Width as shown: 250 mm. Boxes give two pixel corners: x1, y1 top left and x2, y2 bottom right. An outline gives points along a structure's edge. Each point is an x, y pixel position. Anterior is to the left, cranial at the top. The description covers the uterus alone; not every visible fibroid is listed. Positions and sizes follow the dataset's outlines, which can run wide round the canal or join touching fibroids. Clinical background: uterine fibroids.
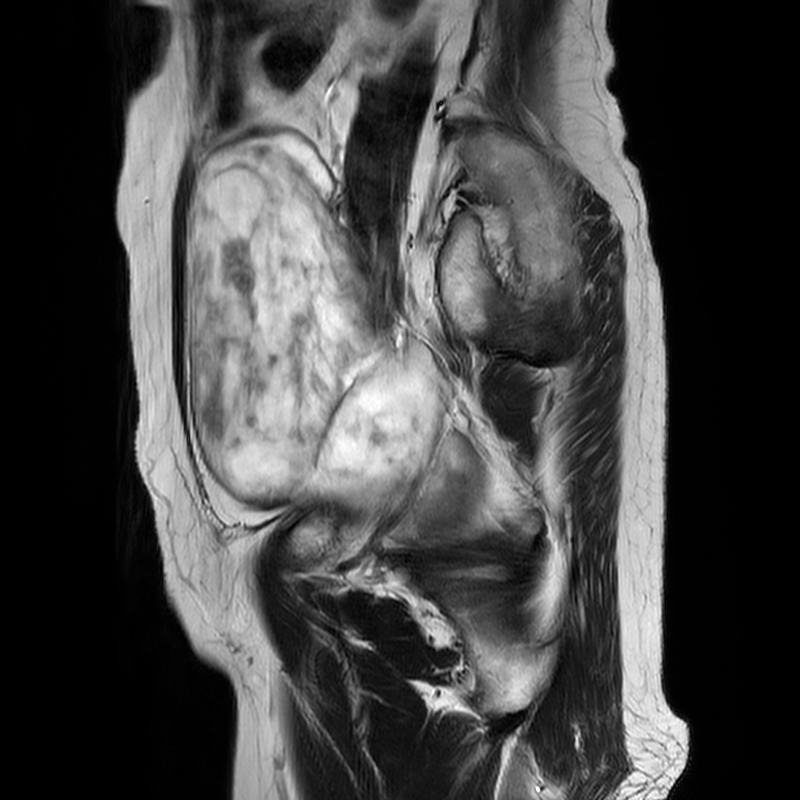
MRI of the female pelvis, sagittal T2-weighted image, full field of view.
The slice passes through a fibroid, away from the endometrium. A myoma measures 146 x 84 mm. It is heterogeneous on T2, with areas of lower and higher signal.
The myoma occupies outline 274,130 295,132 330,161 335,217 362,277 409,339 441,365 497,465 502,497 472,535 386,544 361,513 339,503 234,491 204,454 187,363 189,214 212,147.